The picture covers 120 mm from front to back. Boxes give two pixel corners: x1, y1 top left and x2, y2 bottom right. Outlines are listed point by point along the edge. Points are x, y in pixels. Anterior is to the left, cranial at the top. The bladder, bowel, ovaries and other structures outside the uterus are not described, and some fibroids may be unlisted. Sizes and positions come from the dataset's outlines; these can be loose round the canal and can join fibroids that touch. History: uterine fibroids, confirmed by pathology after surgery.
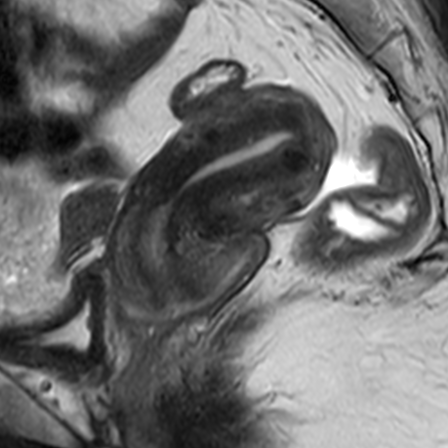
MRI of the uterus, T2-weighted sagittal image, close-up.
Level: along the endocervical canal and up the endometrial canal. Retroverted uterus. Size of the uterus in this plane: 7.3 x 4.0 cm, leiomyomas included. This slice shows at least three leiomyomas. Leiomyoma 1: 10 x 9 mm, T2 hypointense to the myometrium. Leiomyoma 2: 8 x 6 mm, at the posterior fundus. Leiomyoma 3: 5 x 5 mm, intramural, in the anterior body.
The uterus occupies box x1=110 y1=85 x2=337 y2=308.
The endometrial and endocervical canal is seen at outline 286,130 293,132 295,138 282,140 264,152 233,165 221,167 190,183 176,197 167,219 165,244 174,282 185,298 183,302 167,306 141,257 141,232 149,223 150,212 168,203 197,170 226,154 242,152 273,132.
Leiomyoma 1 lies at box x1=273 y1=101 x2=304 y2=129.
Leiomyoma 2 lies at box x1=280 y1=152 x2=308 y2=174.
Leiomyoma 3 occupies box x1=201 y1=126 x2=216 y2=144.